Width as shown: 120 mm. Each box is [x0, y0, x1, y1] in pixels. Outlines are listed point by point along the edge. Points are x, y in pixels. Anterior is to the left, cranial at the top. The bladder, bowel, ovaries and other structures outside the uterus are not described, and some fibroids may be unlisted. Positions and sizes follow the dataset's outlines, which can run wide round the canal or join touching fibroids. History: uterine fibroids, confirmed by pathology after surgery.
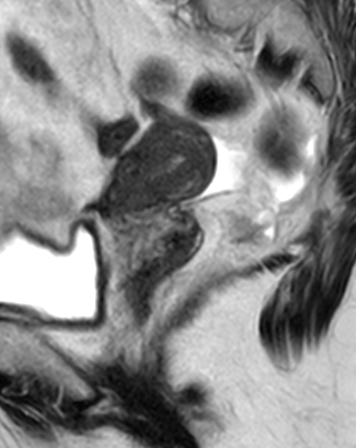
Pelvic MRI, sagittal T2-weighted image.
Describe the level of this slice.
This image runs through the myometrium, at the margin of the endometrial canal.
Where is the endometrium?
Outline 175,155 181,156 183,159 174,171 152,177 156,171 161,171 165,167 165,162.